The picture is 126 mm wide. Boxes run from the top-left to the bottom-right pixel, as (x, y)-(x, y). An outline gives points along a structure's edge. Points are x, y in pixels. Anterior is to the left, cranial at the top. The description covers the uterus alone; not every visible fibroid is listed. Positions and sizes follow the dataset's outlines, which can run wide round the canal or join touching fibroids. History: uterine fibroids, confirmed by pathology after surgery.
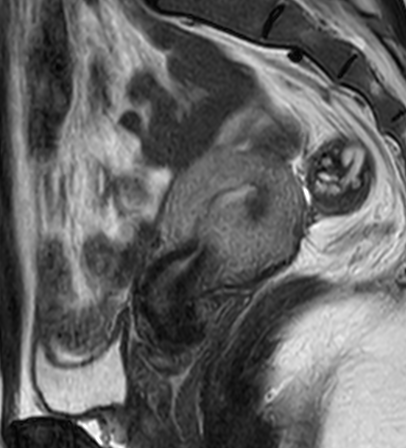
MRI of the uterus, sagittal T2-weighted image, magnified view.
This image runs through the endocervical canal and the edge of the endometrial canal. There is an 18 x 16 mm fibroid in the anterior fundus. It is larger on neighboring slices.
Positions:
- Uterus: outline (276, 109) (301, 125) (299, 150) (284, 162) (304, 203) (296, 251) (282, 271) (256, 285) (209, 292) (201, 301) (207, 310) (203, 338) (183, 369) (161, 369) (142, 348) (134, 296) (161, 235) (165, 197) (178, 170) (206, 151) (246, 150) (257, 123)
- Endocervical canal: outline (200, 243) (201, 245) (195, 256) (173, 281) (168, 292) (168, 307) (173, 326) (172, 337) (156, 310) (148, 302) (147, 293) (154, 279) (168, 265) (175, 260) (184, 262)
- Endometrium: outline (249, 187) (254, 187) (254, 189) (245, 192) (237, 198) (232, 198) (225, 204) (221, 203) (223, 198) (226, 195) (229, 195) (234, 192) (239, 192) (243, 189) (248, 189)
- Fibroid: outline (276, 109) (284, 109) (301, 125) (298, 153) (281, 161) (253, 153) (251, 147) (251, 134) (254, 128) (262, 119)